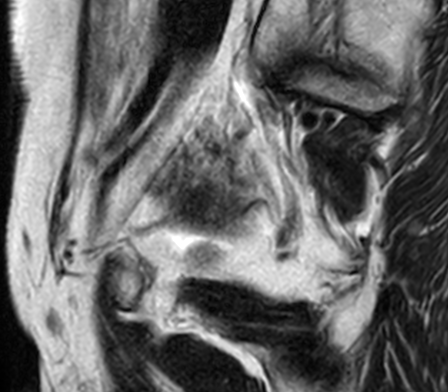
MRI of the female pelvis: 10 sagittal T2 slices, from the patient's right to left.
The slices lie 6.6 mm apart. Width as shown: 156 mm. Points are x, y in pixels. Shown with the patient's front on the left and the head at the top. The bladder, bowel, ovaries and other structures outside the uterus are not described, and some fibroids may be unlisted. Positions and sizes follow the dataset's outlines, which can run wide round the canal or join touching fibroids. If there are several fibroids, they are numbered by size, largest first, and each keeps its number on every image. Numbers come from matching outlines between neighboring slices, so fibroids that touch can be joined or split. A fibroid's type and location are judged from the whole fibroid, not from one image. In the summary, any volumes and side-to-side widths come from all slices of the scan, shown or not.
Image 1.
The slice passes through the right lateral part of the uterus.
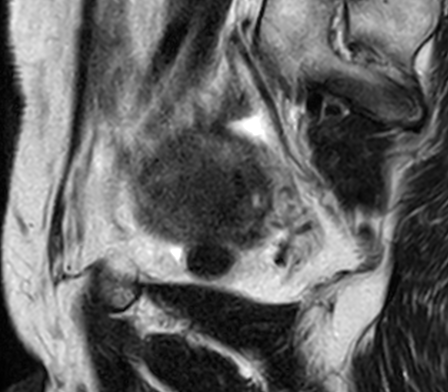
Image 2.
Level: through the right lateral part of the uterus. At least one myoma is seen. Myoma 2 at (204, 260): 17 x 13 mm, intramural/subserosal, high in the anterior body, near the fundus, T2 hypointense to the myometrium.
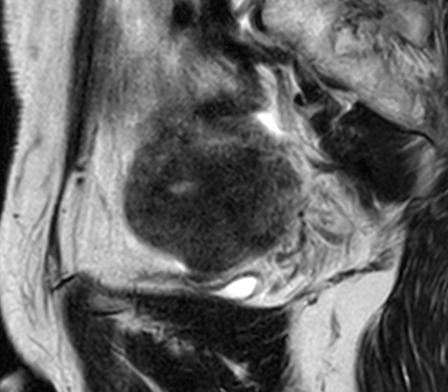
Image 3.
The plane lies through the endometrial canal.
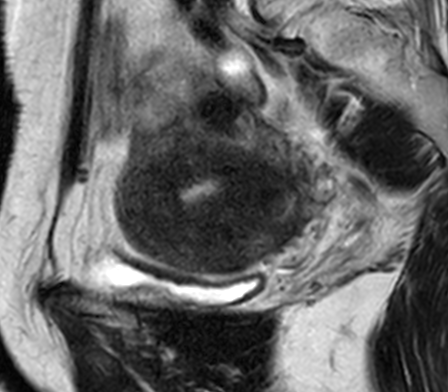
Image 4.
The plane lies through the endometrial canal. This slice shows at least two myomas. Myoma 3 at (226, 109): 14 x 10 mm, intramural, in the posterior body, T2 hypointense to the myometrium. Myoma 4 at (274, 200): 11 x 10 mm, intramural.
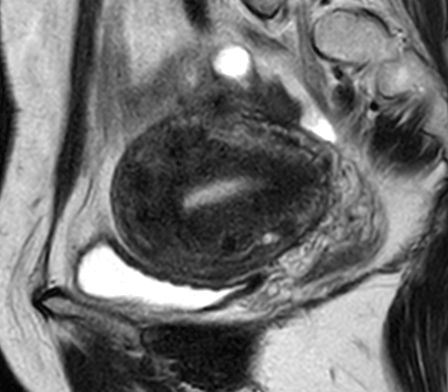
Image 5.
The slice passes through the body of the uterus and its endometrium. Endometrial thickness is about 7 mm here.
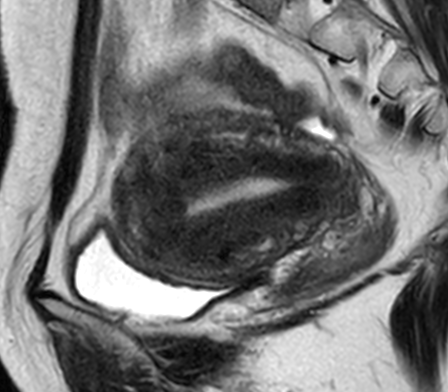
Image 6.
The slice passes through the endometrial canal. Endometrial thickness is about 7 mm here.
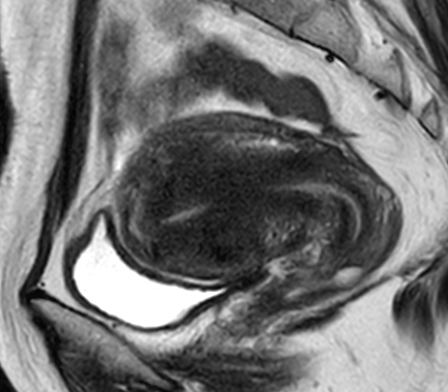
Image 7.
The plane lies through the endometrial canal. At least one myoma is seen. Myoma 1 at (230, 237): 19 x 17 mm, intramural, in the anterior uterine body, T2 hypointense to the myometrium.
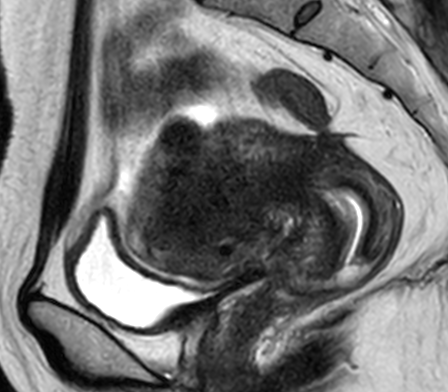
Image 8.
The plane lies through the cervix and its canal but beside the endometrium. One myoma is recorded on this image. Myoma 5 at (176, 134): 11 x 9 mm, intramural, in the posterior uterine body, T2 hypointense to the myometrium.
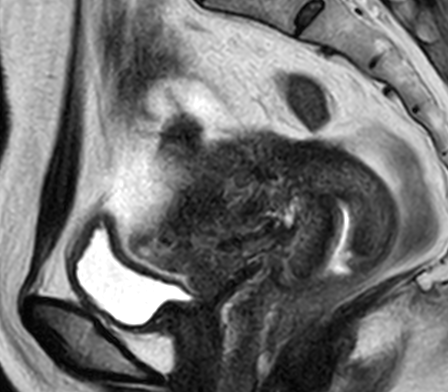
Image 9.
The slice passes through the endocervical canal, with the endometrium out of plane.
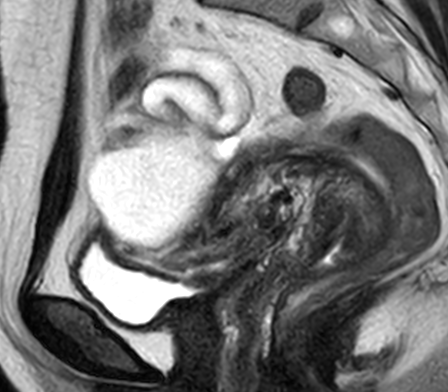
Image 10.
The slice passes through the cervix, with little or none of the uterine body in plane.
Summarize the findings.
The uterus is anteverted. At least five myomas are recorded. Myoma 1, the largest (image 7): 19 x 17 mm, intramural, in the anterior body, T2 hypointense to the myometrium. Myoma 2 (image 2): 17 x 13 mm, intramural/subserosal, in the anterior body just below the fundus, T2 hypointense to the myometrium. Myoma 3 (image 4): 14 x 10 mm, intramural, in the posterior uterine body, T2 hypointense to the myometrium.